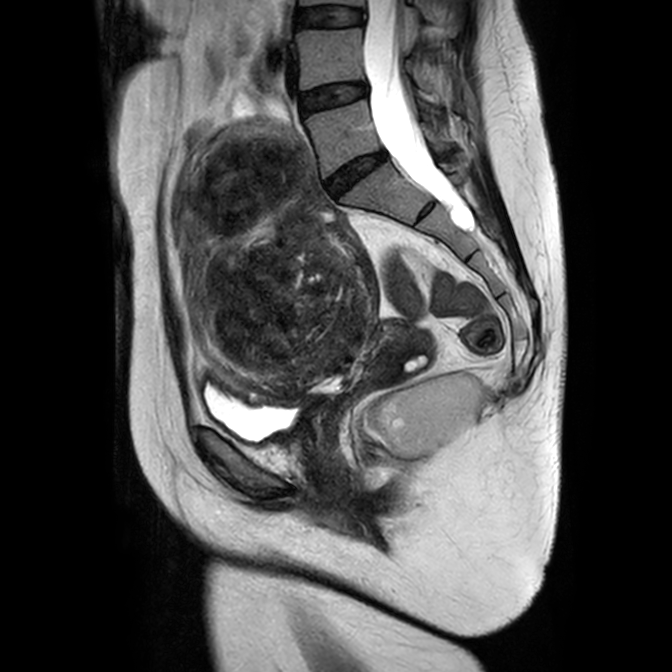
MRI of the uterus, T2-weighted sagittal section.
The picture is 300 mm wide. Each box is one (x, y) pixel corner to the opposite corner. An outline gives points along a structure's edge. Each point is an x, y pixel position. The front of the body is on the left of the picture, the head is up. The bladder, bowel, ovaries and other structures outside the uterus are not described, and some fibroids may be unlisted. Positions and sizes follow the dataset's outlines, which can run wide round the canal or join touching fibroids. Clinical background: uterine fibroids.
The plane lies through the lateral part of the uterus, away from the endometrium. At least two fibroids are seen. Fibroid 1 at (269, 303): 6.2 x 5.8 cm. Fibroid 2 at (246, 178): 5.2 x 3.9 cm, T2 hypointense to the myometrium. There are nabothian cysts, up to 6 mm.